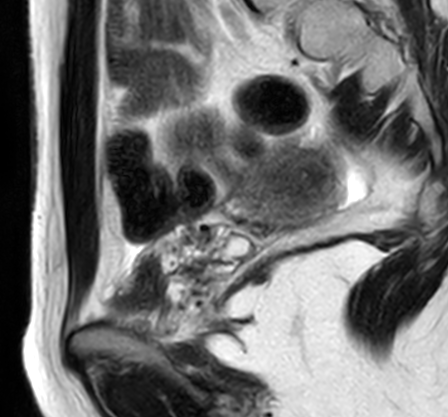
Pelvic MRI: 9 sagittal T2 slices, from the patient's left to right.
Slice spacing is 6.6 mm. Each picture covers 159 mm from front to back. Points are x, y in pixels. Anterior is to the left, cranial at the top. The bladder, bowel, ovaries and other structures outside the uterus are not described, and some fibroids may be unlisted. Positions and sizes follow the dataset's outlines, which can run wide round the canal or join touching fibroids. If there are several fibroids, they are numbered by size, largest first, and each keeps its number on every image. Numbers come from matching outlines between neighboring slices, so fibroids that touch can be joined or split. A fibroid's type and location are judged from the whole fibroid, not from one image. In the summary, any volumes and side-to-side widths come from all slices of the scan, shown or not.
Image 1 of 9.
The plane lies through the left lateral part of the uterus, away from the endometrium.
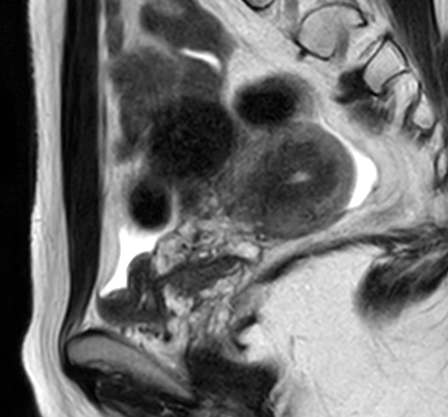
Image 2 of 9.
The plane lies through the edge of the endometrial canal. There is a 3.3 x 3.0 cm subserosal fibroid off the anterior body. On T2 it is hypointense relative to the myometrium.
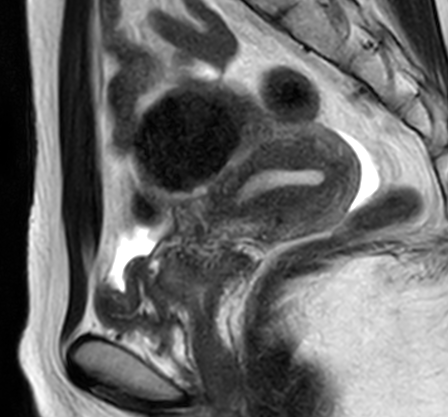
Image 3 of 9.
The slice passes through the body of the uterus and its endometrium. There is a 3.8 x 3.5 cm subserosal fibroid off the anterior body. On T2 it is hypointense relative to the myometrium.
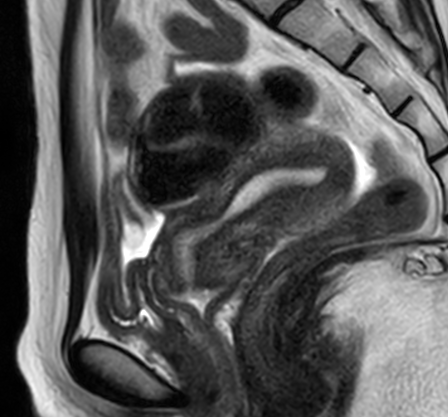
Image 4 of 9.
This image runs through the endometrial and endocervical canals. There is a 5.5 x 3.9 cm subserosal fibroid off the anterior body. It is hypointense to the myometrium on T2.
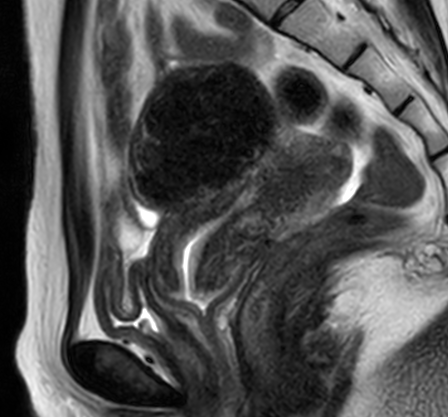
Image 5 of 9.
This image runs along the endocervical canal and up the endometrial canal. A 5.9 x 4.5 cm subserosal fibroid is seen off the anterior body. More than half of it projects beyond the myometrium. It is hypointense to the myometrium on T2.
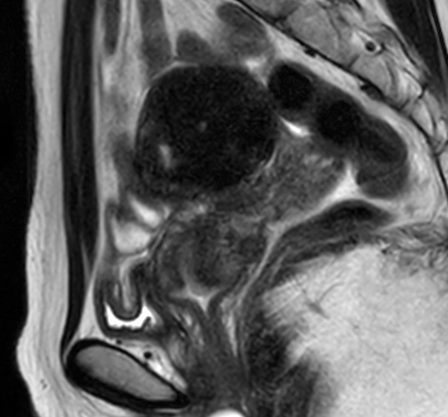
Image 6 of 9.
The slice passes through the endocervical canal, with the endometrium out of plane. A 5.4 x 4.7 cm subserosal fibroid is seen off the anterior body. On T2 it is hypointense relative to the myometrium.
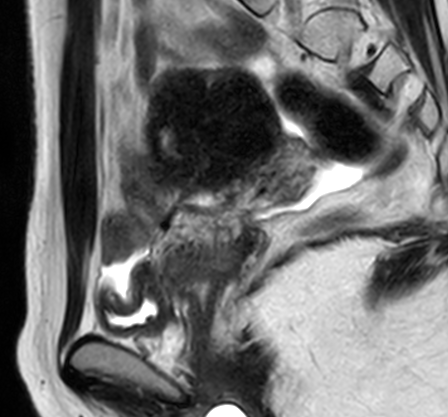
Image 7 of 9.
Level: through the right lateral part of the uterus. A subserosal fibroid off the anterior body measures 4.9 x 4.4 cm. It is hypointense to the myometrium on T2.
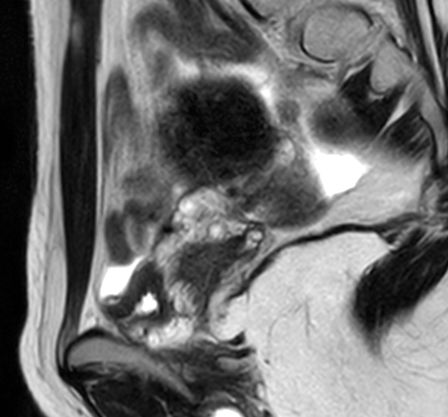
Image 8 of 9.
The slice passes through the right lateral part of the uterus, away from the endometrium. A subserosal fibroid off the anterior body measures 4.1 x 3.9 cm. It is hypointense to the myometrium on T2.
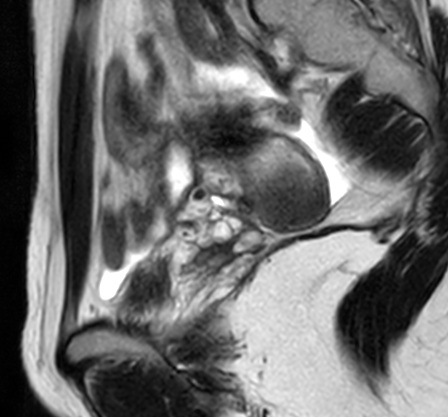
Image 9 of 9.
The plane lies through a fibroid, away from the endometrium. A fibroid off the anterior body measures 3.1 x 2.4 cm. It is T2 hypointense to the myometrium.
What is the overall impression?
- Uterine size with any fibroids: about 8.5 x 7.8 x 5.9 cm, 150 mL.
- A single fibroid is recorded.
- The fibroid (image 5): 5.9 x 4.5 x 5.3 cm, subserosal, off the anterior body, T2 hypointense to the myometrium.
- The diagnosis of leiomyoma was confirmed by pathology.